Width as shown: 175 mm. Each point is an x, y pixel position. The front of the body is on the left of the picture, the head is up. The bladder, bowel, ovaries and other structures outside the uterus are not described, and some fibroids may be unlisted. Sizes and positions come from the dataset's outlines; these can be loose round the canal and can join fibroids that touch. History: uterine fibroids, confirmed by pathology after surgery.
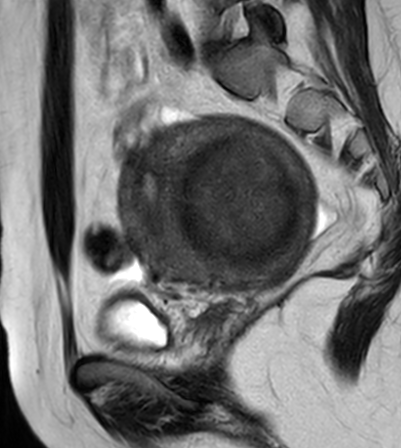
MRI of the pelvis, T2-weighted sagittal image.
The plane lies through the endometrial canal. There is a 57 x 52 mm intramural myoma in the posterior body.
Myometrium: (159, 236).
The endometrium is seen at (150, 187).
The myoma is seen at (239, 204).